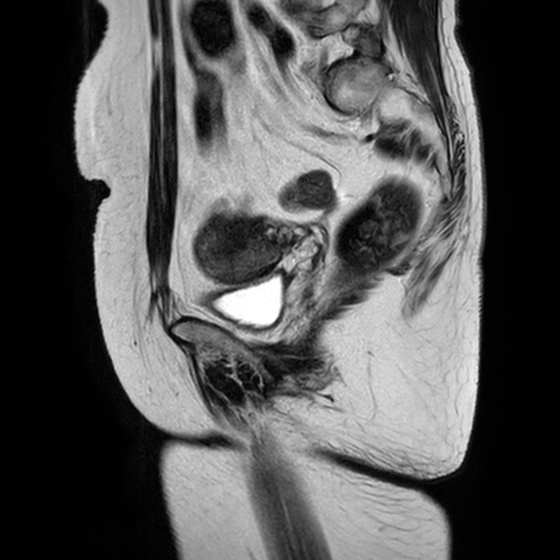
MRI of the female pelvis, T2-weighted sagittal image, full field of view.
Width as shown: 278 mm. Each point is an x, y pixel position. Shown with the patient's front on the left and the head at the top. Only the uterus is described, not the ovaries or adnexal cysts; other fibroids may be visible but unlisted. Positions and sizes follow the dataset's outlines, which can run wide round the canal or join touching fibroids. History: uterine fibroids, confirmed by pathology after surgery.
The slice passes through the lateral part of the uterus.
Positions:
- Myometrium: (236, 249)